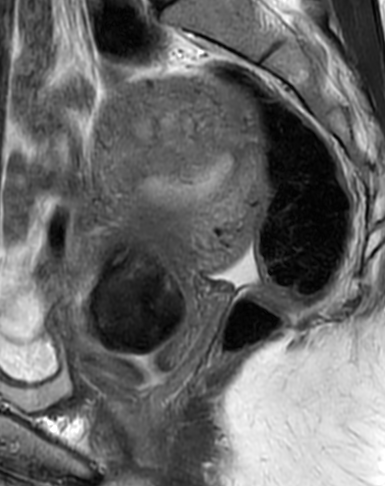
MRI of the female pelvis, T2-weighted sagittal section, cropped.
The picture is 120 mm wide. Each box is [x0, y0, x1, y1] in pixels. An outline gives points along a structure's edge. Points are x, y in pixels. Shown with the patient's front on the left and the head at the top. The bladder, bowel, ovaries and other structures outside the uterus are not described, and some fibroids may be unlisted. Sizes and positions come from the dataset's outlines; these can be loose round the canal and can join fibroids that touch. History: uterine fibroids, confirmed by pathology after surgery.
The plane lies through the endometrial and endocervical canals. The uterus is 100 x 59 mm on this image, leiomyomas included. Two leiomyomas are recorded on this image. Leiomyoma 1: 36 x 32 mm, T2 hypointense to the myometrium. Leiomyoma 2: 30 x 17 mm, T2 isointense to the myometrium. Endometrial thickness is about 6 mm here.
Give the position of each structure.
Uterus: outline 170,76 207,79 249,102 262,200 248,251 205,276 209,314 192,346 161,379 122,385 89,372 75,356 62,287 92,123 115,90.
The endometrium lies at outline 225,153 232,157 229,172 205,198 197,202 173,209 151,200 142,190 143,179 150,176 192,181 210,170.
Endocervical canal: outline 97,341 111,351 129,354 150,354 167,342 153,356 154,366 163,372 164,376 159,380 149,380 134,362 104,352 98,347.
Leiomyoma 1 lies at outline 126,242 150,246 184,296 180,327 150,353 111,350 86,327 83,302 103,263.
Leiomyoma 2 lies at outline 173,95 203,97 217,104 226,122 222,139 206,147 180,148 134,133 132,113 143,101.